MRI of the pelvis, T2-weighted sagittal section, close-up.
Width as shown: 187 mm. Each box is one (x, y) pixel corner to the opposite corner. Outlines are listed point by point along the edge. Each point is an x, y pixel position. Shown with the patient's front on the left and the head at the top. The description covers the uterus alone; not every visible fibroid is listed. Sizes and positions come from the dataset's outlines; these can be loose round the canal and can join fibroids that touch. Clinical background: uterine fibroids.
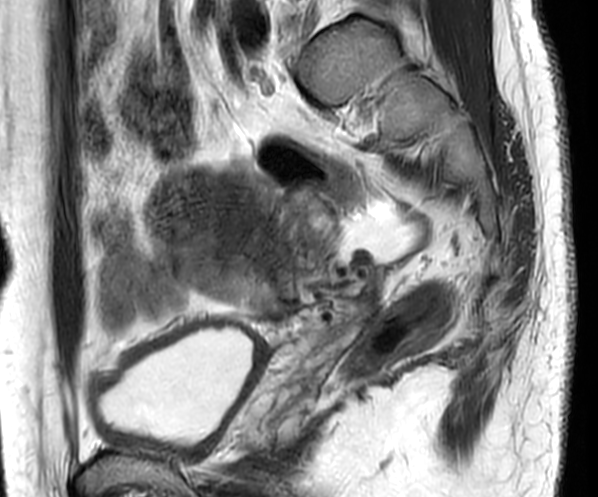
Level: through the lateral part of the uterus, away from the endometrium.
The whole uterus is seen at outline 202,169 244,171 320,227 332,258 306,298 246,308 199,292 159,260 145,218 150,191 164,177.